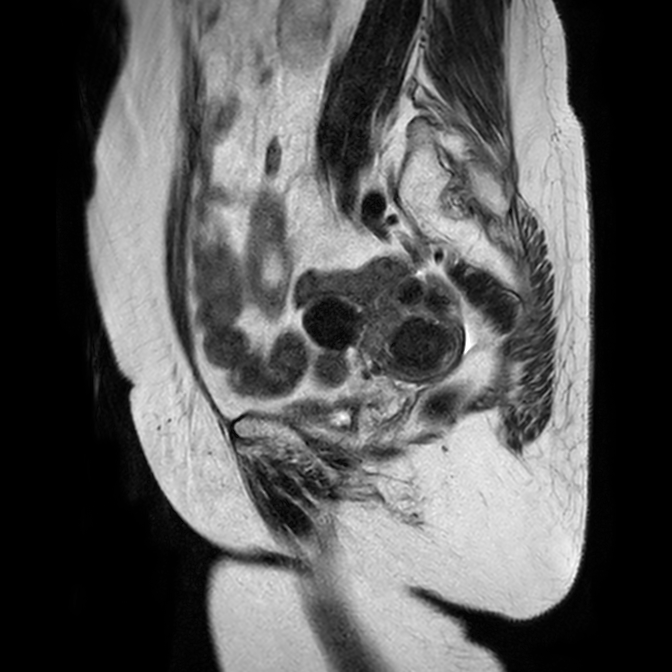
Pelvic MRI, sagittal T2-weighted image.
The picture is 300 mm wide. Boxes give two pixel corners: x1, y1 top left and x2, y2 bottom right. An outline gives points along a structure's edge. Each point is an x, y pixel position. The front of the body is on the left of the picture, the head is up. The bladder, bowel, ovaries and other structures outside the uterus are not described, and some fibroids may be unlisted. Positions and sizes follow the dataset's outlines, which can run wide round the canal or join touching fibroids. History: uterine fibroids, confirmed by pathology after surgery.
Level: through the lateral part of the uterus, away from the endometrium. This slice shows at least four myomas. Myoma 1: 30 x 23 mm, intramural. Myoma 2: 27 x 24 mm, subserosal. Myoma 3: 15 x 14 mm. Myoma 4: 13 x 11 mm, intramural. All are T2 hypointense to the myometrium.
[{"name": "uterus with any fibroids", "at": "outline 425,270 442,276 463,312 465,345 456,364 442,376 407,382 386,376 361,346 331,348 313,342 303,321 313,301 337,298 361,313 386,287"}, {"name": "myoma 1", "at": "outline 412,316 425,317 444,328 454,338 451,351 435,366 418,368 404,365 396,359 390,349 390,333"}, {"name": "myoma 2", "at": "outline 322,298 337,298 362,313 348,347 317,345 307,331 303,313 310,303"}, {"name": "myoma 3", "at": "outline 404,278 415,278 424,283 422,299 415,307 410,307 395,299 396,287"}, {"name": "myoma 4", "at": "outline 434,286 437,286 437,290 441,295 445,295 449,298 447,308 438,314 428,309 426,306 426,295"}]